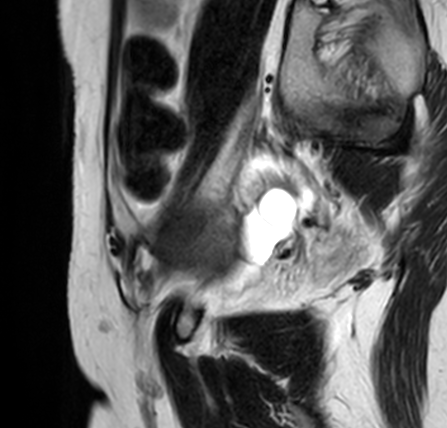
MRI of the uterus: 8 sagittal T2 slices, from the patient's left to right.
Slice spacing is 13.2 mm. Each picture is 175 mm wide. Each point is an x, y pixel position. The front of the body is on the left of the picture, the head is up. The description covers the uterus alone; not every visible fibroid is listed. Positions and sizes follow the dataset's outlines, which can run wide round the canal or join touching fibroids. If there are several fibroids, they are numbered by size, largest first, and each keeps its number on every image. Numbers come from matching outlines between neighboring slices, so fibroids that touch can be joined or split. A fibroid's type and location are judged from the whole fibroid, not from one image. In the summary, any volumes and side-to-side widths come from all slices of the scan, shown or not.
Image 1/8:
This image runs through the left lateral part of the uterus.
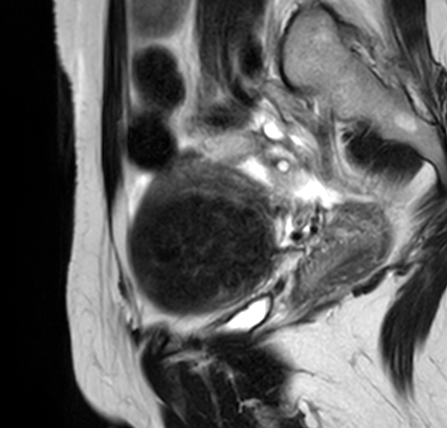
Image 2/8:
This image runs through the left lateral part of the uterus. One myoma is recorded on this image. Myoma 1 at (194, 252): 59 x 50 mm, intramural/subserosal, in the anterior body, T2 hypointense to the myometrium.
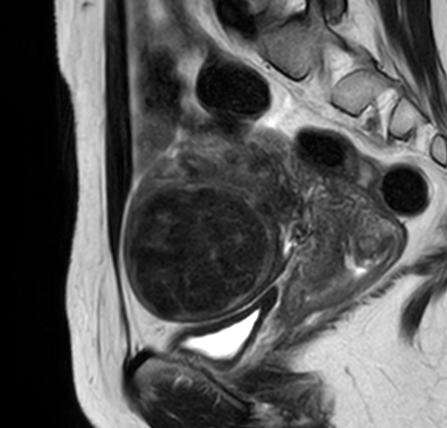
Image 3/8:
The slice passes through the endocervical canal and the edge of the endometrial canal. This slice shows at least two myomas. Myoma 1 at (189, 254): 59 x 54 mm, intramural/subserosal, in the anterior uterine body, T2 hypointense to the myometrium. Myoma 8 at (254, 161): 19 x 10 mm, intramural.
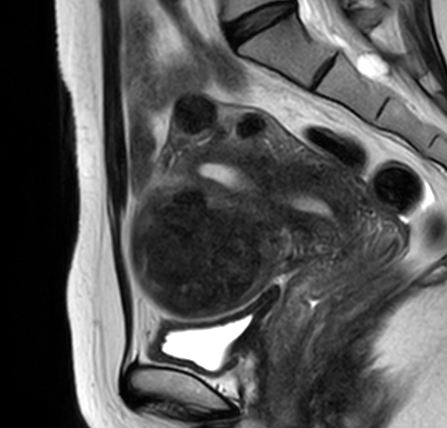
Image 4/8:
This image runs through the endometrial canal. This slice shows at least three myomas. Myoma 1 at (195, 252): 54 x 47 mm, intramural/subserosal, in the anterior uterine body. Myoma 7 at (193, 113): 19 x 16 mm, in the posterior fundus. Myoma 9 at (247, 124): 12 x 10 mm, intramural, in the posterior uterine body. All are T2 hypointense to the myometrium.
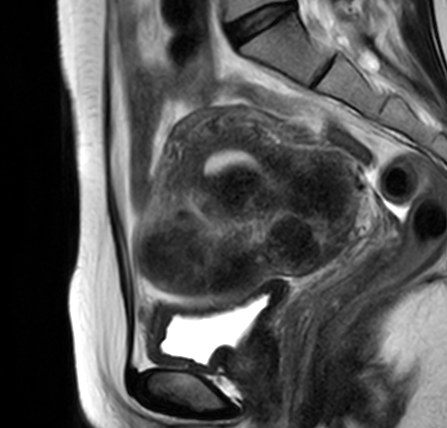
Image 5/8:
This image runs through the body of the uterus and its endometrium. Four myomas are recorded on this image. Myoma 1 at (176, 257): 47 x 25 mm, in the anterior body, T2 hypointense to the myometrium. Myoma 2 at (325, 194): 27 x 24 mm, in the right lateral body and isthmus, T2 hypointense to the myometrium. Myoma 4 at (290, 245): 23 x 22 mm, intramural, at the anterior isthmus, T2 hypointense to the myometrium. Myoma 6 at (247, 200): 19 x 18 mm, in the anterior uterine body.
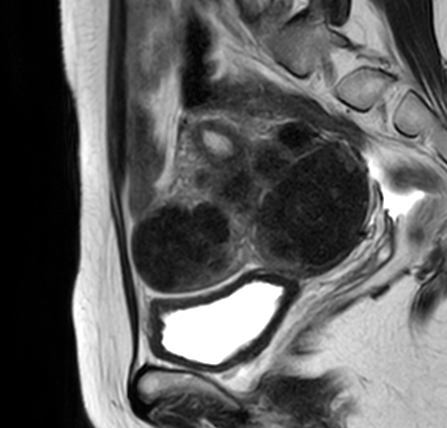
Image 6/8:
The plane lies through the body of the uterus and its endometrium. This slice shows at least four myomas. Myoma 2 at (312, 216): 59 x 48 mm, intramural/subserosal, in the right lateral body and isthmus. Myoma 3 at (174, 250): 42 x 40 mm, in the anterior body just below the fundus. Myoma 6 at (235, 189): 13 x 9 mm, in the anterior body. Myoma 10 at (202, 179): 10 x 8 mm, intramural. All are hypointense to the myometrium on T2.
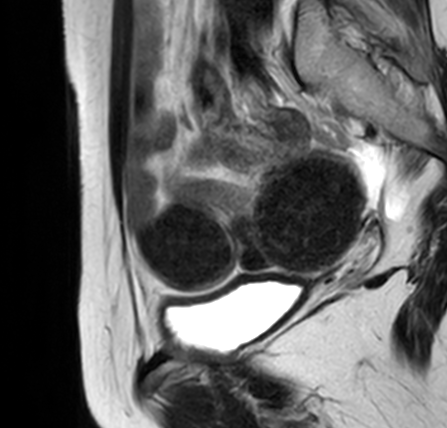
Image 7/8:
The plane lies through the right lateral part of the uterus. This slice shows at least two myomas. Myoma 2 at (304, 219): 56 x 42 mm, intramural/subserosal, in the right lateral body and isthmus. Myoma 3 at (186, 247): 38 x 30 mm, high in the anterior body, near the fundus. Both are T2 hypointense to the myometrium.
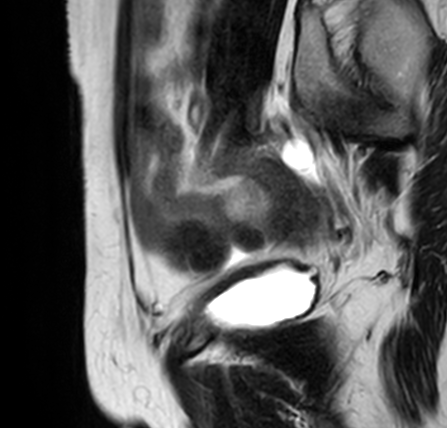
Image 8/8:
The slice passes through fibroid tissue at the edge of the uterus. At least three myomas are seen. Myoma 2 at (297, 216): 26 x 23 mm, in the right lateral body and isthmus. Myoma 3 at (194, 246): 25 x 22 mm, high in the anterior body, near the fundus, T2 hypointense to the myometrium. Myoma 5 at (250, 240): 15 x 11 mm, in the right lateral uterine body, T2 hypointense to the myometrium.
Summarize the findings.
At least ten myomas are recorded. Myoma 1, the largest (image 3): 59 x 54 x 53 mm, intramural/subserosal, in the anterior uterine body, T2 hypointense to the myometrium. Myoma 2 (image 6): 59 x 48 x 46 mm, intramural/subserosal, in the right lateral body and isthmus, T2 hypointense to the myometrium. Myoma 3 (image 6): 42 x 40 x 40 mm, in the anterior body just below the fundus, T2 hypointense to the myometrium. Total myoma volume is about 206 mL.